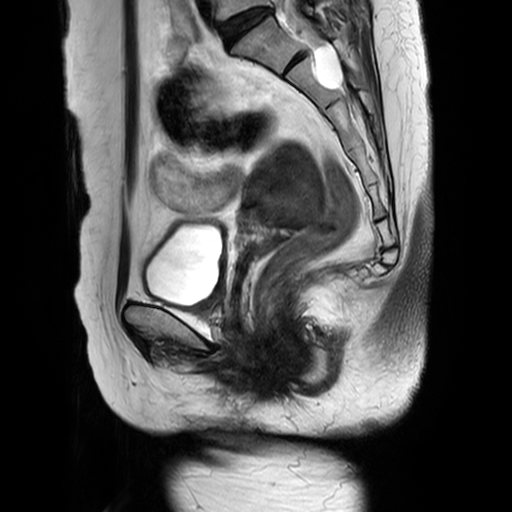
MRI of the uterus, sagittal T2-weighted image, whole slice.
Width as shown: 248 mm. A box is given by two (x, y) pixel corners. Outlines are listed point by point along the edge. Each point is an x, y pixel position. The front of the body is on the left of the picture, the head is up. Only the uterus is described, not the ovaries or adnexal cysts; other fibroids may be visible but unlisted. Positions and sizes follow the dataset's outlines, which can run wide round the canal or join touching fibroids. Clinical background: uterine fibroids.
The slice passes through the lateral part of the uterus.
[{"name": "uterus", "at": "box (239, 141)-(324, 231)"}]